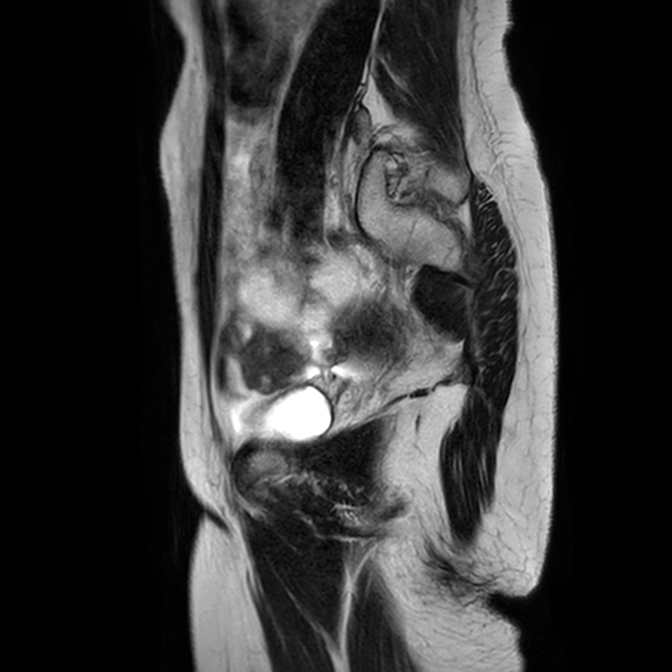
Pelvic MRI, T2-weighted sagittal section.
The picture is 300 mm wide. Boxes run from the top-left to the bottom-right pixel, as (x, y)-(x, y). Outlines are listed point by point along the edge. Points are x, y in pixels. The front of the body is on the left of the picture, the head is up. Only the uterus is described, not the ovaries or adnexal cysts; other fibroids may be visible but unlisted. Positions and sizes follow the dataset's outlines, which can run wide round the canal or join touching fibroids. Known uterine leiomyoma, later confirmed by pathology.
Findings: Level: through fibroid tissue at the edge of the uterus. A 38 x 34 mm leiomyoma is seen. It is larger on neighboring slices. It is heterogeneous on T2, with areas of lower and higher signal.
Impression: Uterine leiomyoma, 38 x 34 mm in this plane.